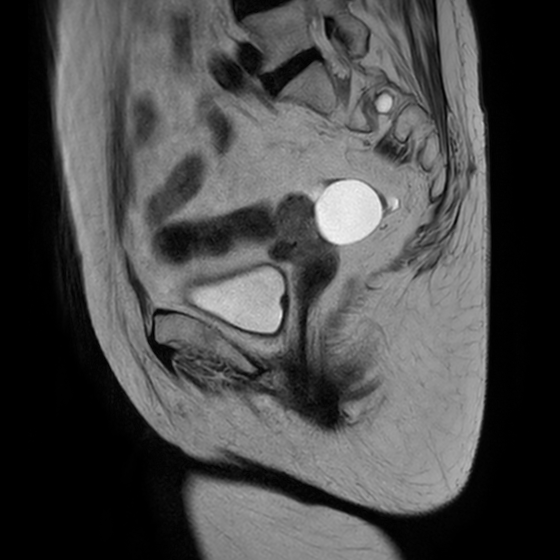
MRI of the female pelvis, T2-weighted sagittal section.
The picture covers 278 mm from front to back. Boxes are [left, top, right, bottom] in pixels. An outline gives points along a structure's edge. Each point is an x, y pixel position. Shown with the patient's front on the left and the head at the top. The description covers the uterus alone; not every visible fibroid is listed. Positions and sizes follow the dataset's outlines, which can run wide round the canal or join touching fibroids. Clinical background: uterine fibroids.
Level: through the myometrium beside the endometrial canal. There is a 1.3 x 1.0 cm fibroid. It is hypointense to the myometrium on T2.
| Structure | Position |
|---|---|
| uterus | outline 290,191 300,191 313,202 316,231 337,249 335,277 308,290 299,287 299,272 291,262 268,255 276,241 275,209 |
| fibroid | outline 278,242 285,242 291,245 291,253 286,259 276,260 268,255 268,250 271,246 |